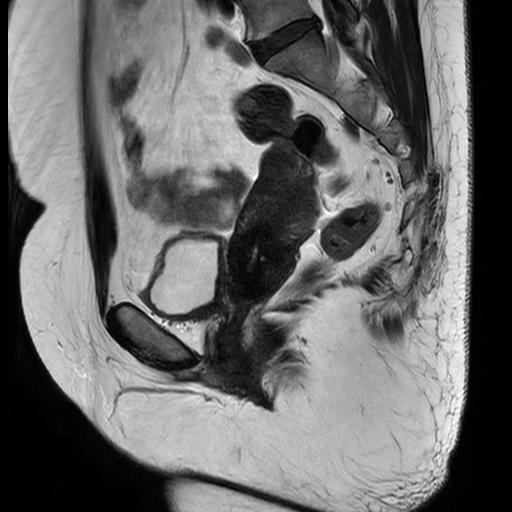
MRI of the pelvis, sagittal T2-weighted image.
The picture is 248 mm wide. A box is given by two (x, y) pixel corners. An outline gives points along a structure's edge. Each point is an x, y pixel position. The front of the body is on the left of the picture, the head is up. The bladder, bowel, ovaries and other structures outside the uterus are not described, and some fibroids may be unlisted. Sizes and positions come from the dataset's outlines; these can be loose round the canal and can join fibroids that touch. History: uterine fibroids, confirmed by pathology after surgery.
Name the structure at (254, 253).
Endocervical canal.
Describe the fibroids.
A 20 x 18 mm intramural/subserosal fibroid is seen at (276, 163). It bulges the serosal contour. It is T2 isointense to the myometrium.
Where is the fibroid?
Box (259, 145)-(298, 179).
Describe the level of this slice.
The plane lies through the endocervical canal, with the endometrium out of plane.